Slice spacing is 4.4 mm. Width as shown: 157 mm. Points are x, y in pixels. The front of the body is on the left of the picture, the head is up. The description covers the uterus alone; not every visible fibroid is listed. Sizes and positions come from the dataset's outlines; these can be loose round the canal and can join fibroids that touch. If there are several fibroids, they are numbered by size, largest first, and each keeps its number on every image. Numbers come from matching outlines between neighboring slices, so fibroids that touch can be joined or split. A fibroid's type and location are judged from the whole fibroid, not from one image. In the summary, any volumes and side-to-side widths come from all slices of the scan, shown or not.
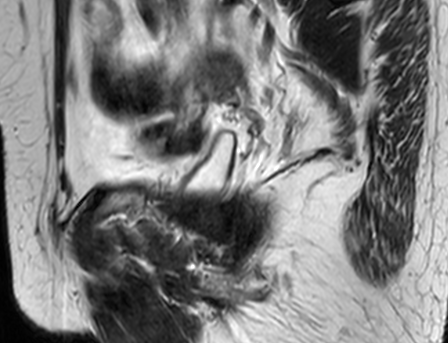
MRI of the uterus: 16 sagittal T2 slices, from the patient's right to left.
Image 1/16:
The slice passes through the right lateral part of the uterus, away from the endometrium. Points: myometrium (176, 139).
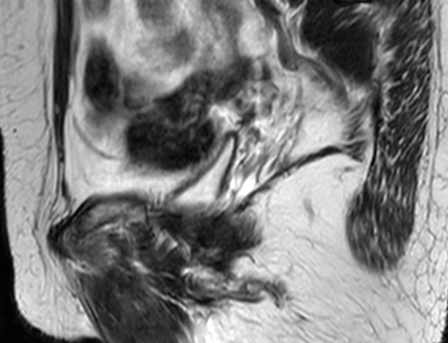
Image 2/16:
This image runs through the right lateral part of the uterus. Points: myometrium (176, 140).
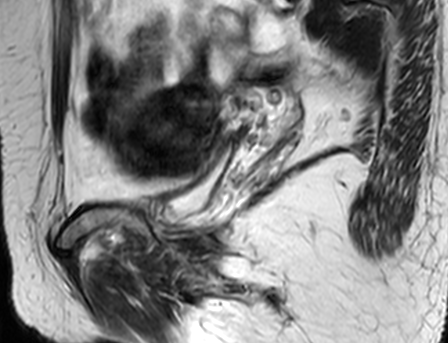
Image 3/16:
This image runs through the right lateral part of the uterus, away from the endometrium. At least one leiomyoma is seen. Leiomyoma 2: 12 x 7 mm, T2 hypointense to the myometrium. Points: myometrium (173, 132), leiomyoma 2 (98, 114).
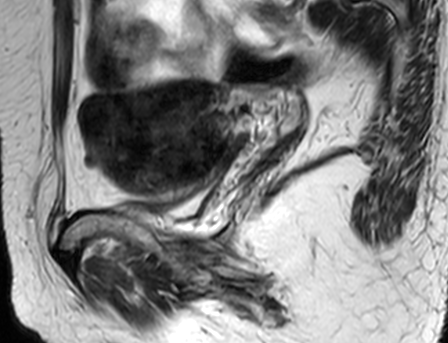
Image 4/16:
The slice passes through the uterine canal. At least one leiomyoma is seen. Leiomyoma 2: 12 x 11 mm, T2 hypointense to the myometrium. Points: myometrium (191, 118), uterine canal (part 1) (122, 157), uterine canal (part 2) (163, 145), leiomyoma 2 (97, 116).
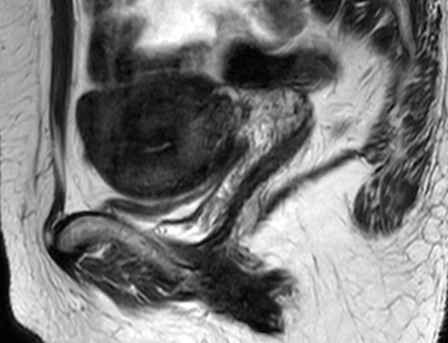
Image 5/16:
This image runs through the uterine canal. One leiomyoma is recorded on this image. Leiomyoma 2: 8 x 6 mm. Points: myometrium (194, 114), uterine canal (166, 144), leiomyoma 2 (92, 107).
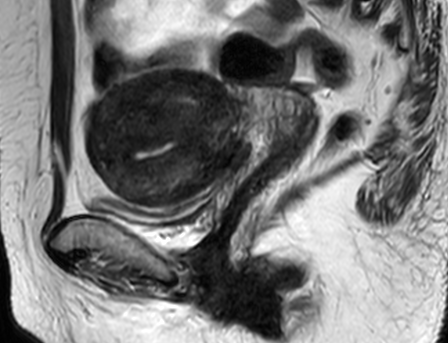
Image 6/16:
Level: through the uterine canal. Points: myometrium (202, 116), uterine canal (139, 155).
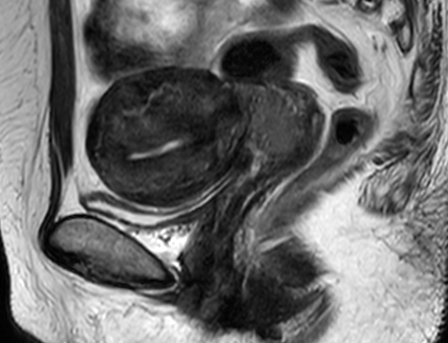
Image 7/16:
The plane lies through the uterine canal. At least one leiomyoma is seen. Leiomyoma 1: 21 x 13 mm, intermediate T2 signal. Points: myometrium (137, 114), uterine canal (176, 143), leiomyoma 1 (277, 129).
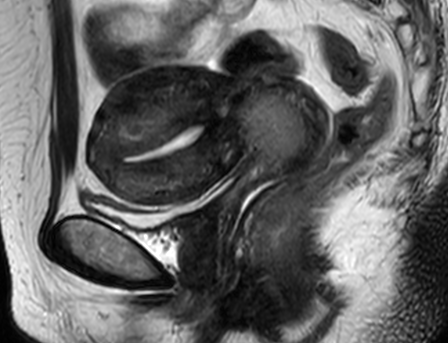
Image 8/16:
The plane lies through the uterine canal. This slice shows at least two leiomyomas. Leiomyoma 1: 26 x 22 mm, intermediate T2 signal. Leiomyoma 3: 6 x 5 mm. Points: myometrium (166, 100), uterine canal (187, 137), leiomyoma 1 (271, 125), leiomyoma 3 (134, 129).
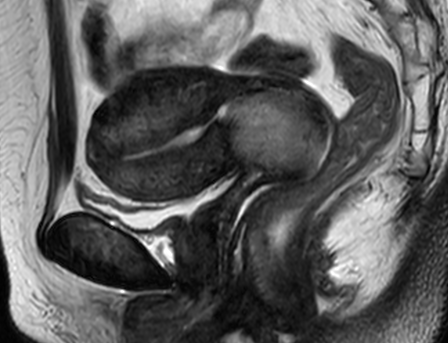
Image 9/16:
Level: through the uterine canal. At least one leiomyoma is seen. Leiomyoma 1: 38 x 30 mm. Points: myometrium (151, 108), uterine canal (188, 136), leiomyoma 1 (273, 129).
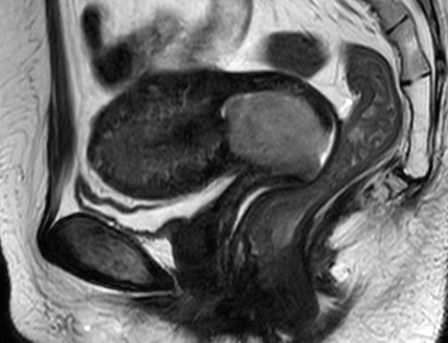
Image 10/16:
The plane lies through the uterine canal. At least one leiomyoma is seen. Leiomyoma 1: 40 x 31 mm, intermediate T2 signal. Points: myometrium (165, 136), uterine canal (234, 97), leiomyoma 1 (277, 129).
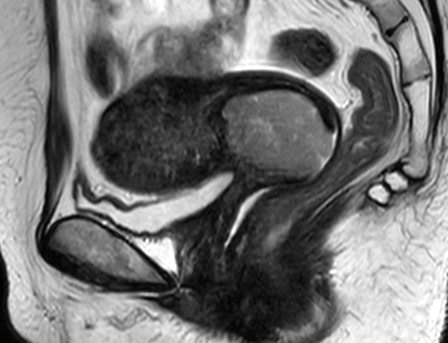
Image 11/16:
Level: through the left lateral part of the uterus. One leiomyoma is recorded on this image. Leiomyoma 1: 41 x 29 mm, intermediate T2 signal. Points: myometrium (165, 133), leiomyoma 1 (280, 130).
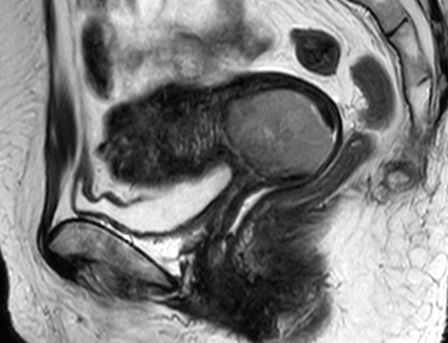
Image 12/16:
This image runs through the left lateral part of the uterus. One leiomyoma is recorded on this image. Leiomyoma 1: 38 x 32 mm, intermediate T2 signal. Points: myometrium (177, 132), leiomyoma 1 (278, 133).
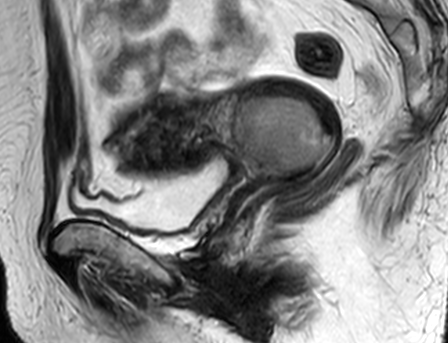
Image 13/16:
Level: through the left lateral part of the uterus, away from the endometrium. One leiomyoma is recorded on this image. Leiomyoma 1: 35 x 29 mm, intermediate T2 signal. Points: myometrium (172, 132), leiomyoma 1 (282, 136).
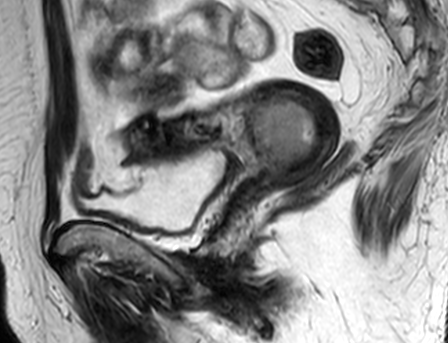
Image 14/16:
This image runs through the left lateral part of the uterus, away from the endometrium. One leiomyoma is recorded on this image. Leiomyoma 1: 30 x 25 mm. Points: myometrium (148, 139), leiomyoma 1 (288, 134).
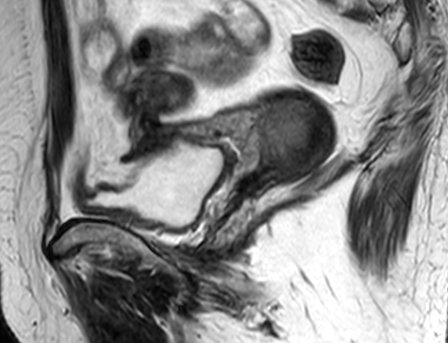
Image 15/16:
The plane lies through the left lateral part of the uterus. One leiomyoma is recorded on this image. Leiomyoma 1: 27 x 24 mm. Points: myometrium (327, 129), leiomyoma 1 (288, 136).
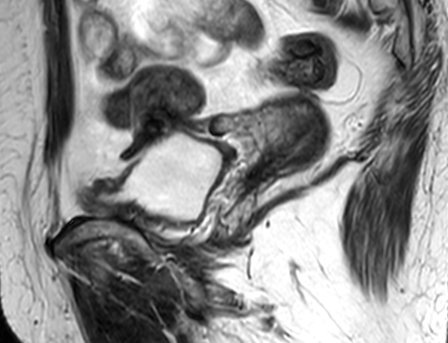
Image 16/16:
The slice passes through the left lateral part of the uterus. One leiomyoma is recorded on this image. Leiomyoma 1: 19 x 16 mm, intermediate T2 signal. Points: myometrium (309, 147), leiomyoma 1 (285, 127).
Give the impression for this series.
- At least three leiomyomas are recorded.
- Leiomyoma 1, the largest (image 11): 41 x 29 x 44 mm, intermediate T2 signal.
- Leiomyoma 2 (image 4): 12 x 11 mm, T2 hypointense to the myometrium.
- Leiomyoma 3 (image 8): 6 x 5 mm.
- Total leiomyoma volume is about 27 mL.